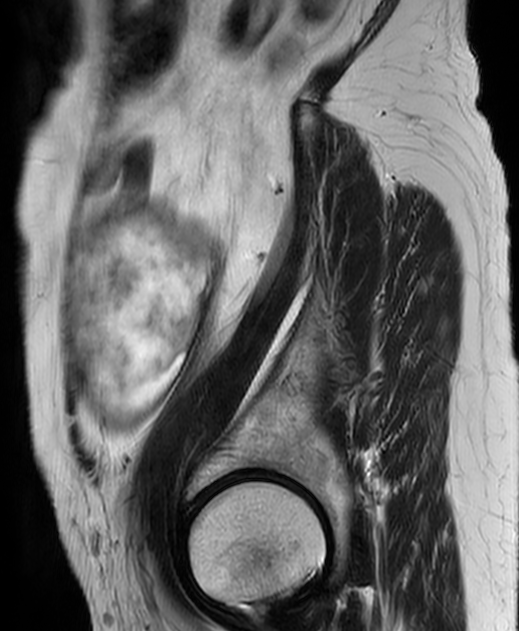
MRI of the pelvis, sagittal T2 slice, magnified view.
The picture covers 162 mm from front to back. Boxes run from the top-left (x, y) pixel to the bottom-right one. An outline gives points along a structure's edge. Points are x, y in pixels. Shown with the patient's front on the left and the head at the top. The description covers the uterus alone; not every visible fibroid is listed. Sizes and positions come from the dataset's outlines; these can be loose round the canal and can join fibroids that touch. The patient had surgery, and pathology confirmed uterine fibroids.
The slice passes through a fibroid, away from the endometrium. A 7.7 x 4.5 cm myoma is seen. It has heterogeneous T2 signal.